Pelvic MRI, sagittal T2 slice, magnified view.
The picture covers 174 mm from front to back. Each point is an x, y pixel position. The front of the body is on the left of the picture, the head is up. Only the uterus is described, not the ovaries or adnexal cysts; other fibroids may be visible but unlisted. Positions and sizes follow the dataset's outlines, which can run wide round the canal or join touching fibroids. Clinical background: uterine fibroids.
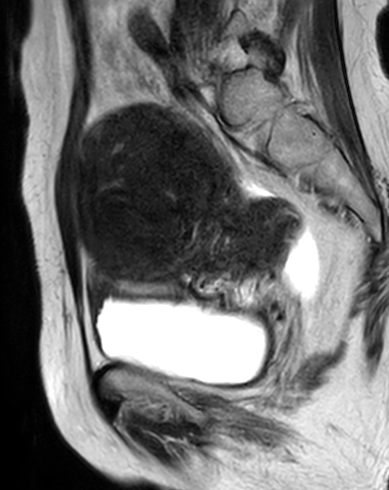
The slice passes through the lateral part of the uterus, away from the endometrium. There is a 7.9 x 6.3 cm myoma. It is hypointense to the myometrium on T2.
The myometrium is seen at (238, 239).
Myoma: (149, 173).